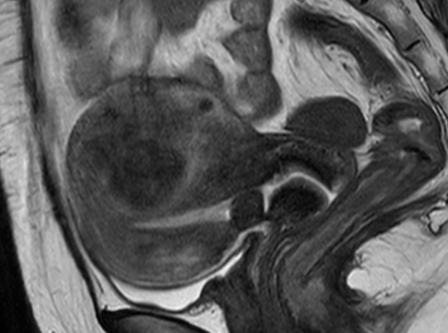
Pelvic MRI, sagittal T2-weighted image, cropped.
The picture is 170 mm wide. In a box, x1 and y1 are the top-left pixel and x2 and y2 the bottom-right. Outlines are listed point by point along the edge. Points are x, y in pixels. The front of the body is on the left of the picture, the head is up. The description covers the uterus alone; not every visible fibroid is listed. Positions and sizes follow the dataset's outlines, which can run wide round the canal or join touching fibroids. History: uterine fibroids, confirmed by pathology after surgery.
This image runs through the endometrial and endocervical canals. The uterus lies anteverted. The uterus is 110 x 77 mm on this image, fibroids included. Five fibroids are recorded on this image. Fibroid 1 at (146, 176): 30 x 26 mm, intramural, in the posterior body just below the fundus, T2 hypointense to the myometrium. Fibroid 2 at (205, 103): 7 x 6 mm, intramural, low in the posterior body, near the isthmus. Fibroid 3 at (129, 130): 6 x 4 mm, intramural, in the posterior fundus. Fibroid 4 at (146, 248): 6 x 4 mm, at the anterior fundus. Fibroid 5 at (112, 111): 5 x 4 mm, intramural, in the posterior fundus. This slice cuts fibroid 1 off-center. Endometrial thickness is about 6 mm here.